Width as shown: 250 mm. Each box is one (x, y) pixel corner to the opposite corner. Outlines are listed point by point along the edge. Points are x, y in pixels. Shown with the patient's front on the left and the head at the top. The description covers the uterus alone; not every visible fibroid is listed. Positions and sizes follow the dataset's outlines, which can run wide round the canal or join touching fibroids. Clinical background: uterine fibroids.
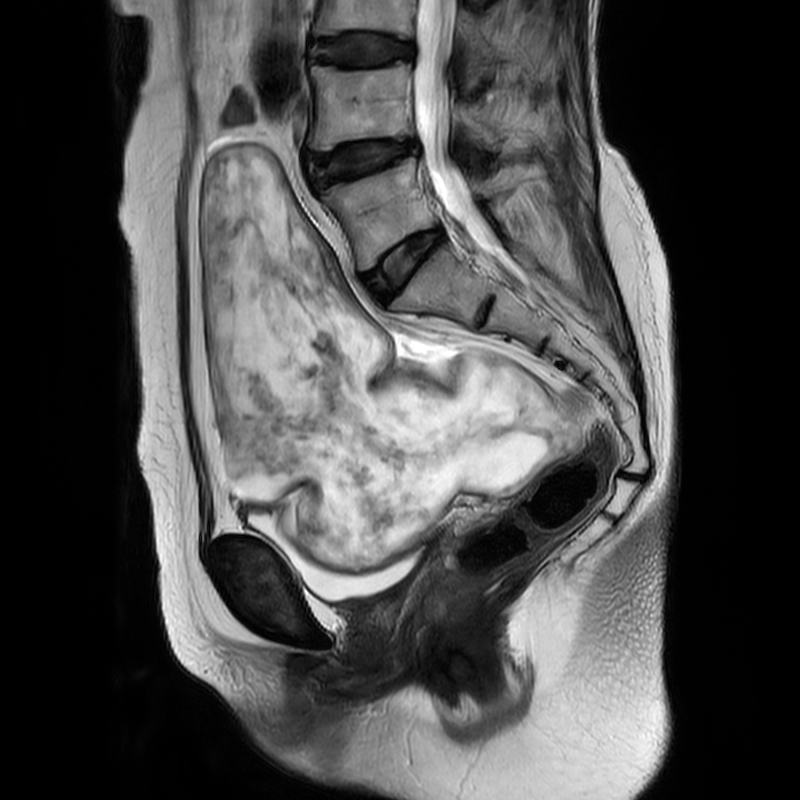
Pelvic MRI, T2-weighted sagittal section.
This image runs through fibroid tissue at the edge of the uterus. A myoma measures 146 x 97 mm. It has heterogeneous T2 signal.
[{"name": "myoma", "at": "outline 232,142 262,142 277,159 349,295 400,355 523,364 569,413 572,446 498,494 463,493 444,519 398,554 352,566 308,558 269,508 241,499 215,446 203,257 202,163"}]